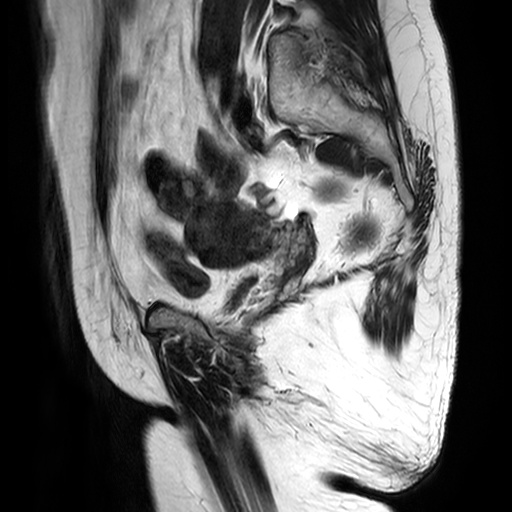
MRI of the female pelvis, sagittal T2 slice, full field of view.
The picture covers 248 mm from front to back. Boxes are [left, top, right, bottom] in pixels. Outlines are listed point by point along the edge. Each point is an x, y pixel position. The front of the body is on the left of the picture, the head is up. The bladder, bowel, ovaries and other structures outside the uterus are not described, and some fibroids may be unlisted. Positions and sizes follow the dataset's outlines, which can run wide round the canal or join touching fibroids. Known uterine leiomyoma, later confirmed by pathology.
The plane lies through the lateral part of the uterus. Four fibroids are recorded on this image. Fibroid 1: 9 x 7 mm, intramural/subserosal. Fibroid 2: 10 x 7 mm. Fibroid 3: 7 x 6 mm, intramural/subserosal. Fibroid 4: 4 x 4 mm, intramural/subserosal.
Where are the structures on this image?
The uterus is seen at box [183, 202, 271, 270].
Fibroid 1: box [191, 205, 206, 222].
Fibroid 2 occupies box [198, 247, 215, 262].
Fibroid 3 lies at box [224, 203, 237, 214].
Fibroid 4: box [245, 252, 253, 260].